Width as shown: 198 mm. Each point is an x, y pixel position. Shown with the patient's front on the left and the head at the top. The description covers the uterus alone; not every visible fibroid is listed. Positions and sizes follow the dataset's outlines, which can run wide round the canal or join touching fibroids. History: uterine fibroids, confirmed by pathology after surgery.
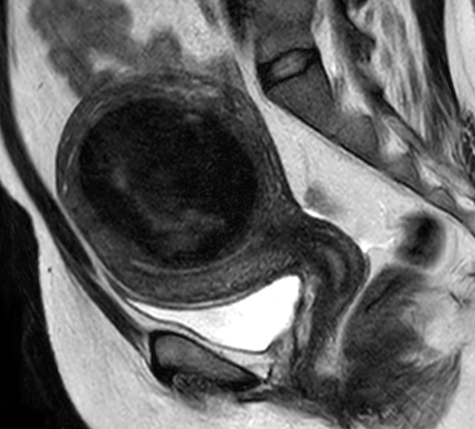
MRI of the pelvis, sagittal T2-weighted image, cropped.
This image runs along the endocervical canal and up the endometrial canal. The uterus lies anteverted. There is an 83 x 68 mm leiomyoma in the posterior uterine body. It is T2 hypointense to the myometrium.
The myometrium is seen at (284, 233).
The endometrial canal is seen at (216, 263).
Endocervical canal: (336, 263).
Leiomyoma: (181, 187).